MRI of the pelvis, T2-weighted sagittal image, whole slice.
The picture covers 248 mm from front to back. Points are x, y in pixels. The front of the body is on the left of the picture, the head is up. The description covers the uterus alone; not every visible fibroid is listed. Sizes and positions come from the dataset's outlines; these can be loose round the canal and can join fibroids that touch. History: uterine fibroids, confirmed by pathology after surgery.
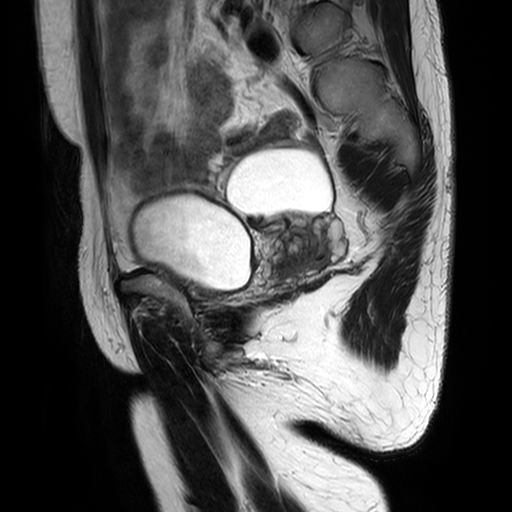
The slice passes through the cervix. A 5 mm nabothian cyst is seen.
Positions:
- Cervical stroma: (289, 263)
- Endocervical canal: (296, 239)
- Nabothian cyst: (293, 247)